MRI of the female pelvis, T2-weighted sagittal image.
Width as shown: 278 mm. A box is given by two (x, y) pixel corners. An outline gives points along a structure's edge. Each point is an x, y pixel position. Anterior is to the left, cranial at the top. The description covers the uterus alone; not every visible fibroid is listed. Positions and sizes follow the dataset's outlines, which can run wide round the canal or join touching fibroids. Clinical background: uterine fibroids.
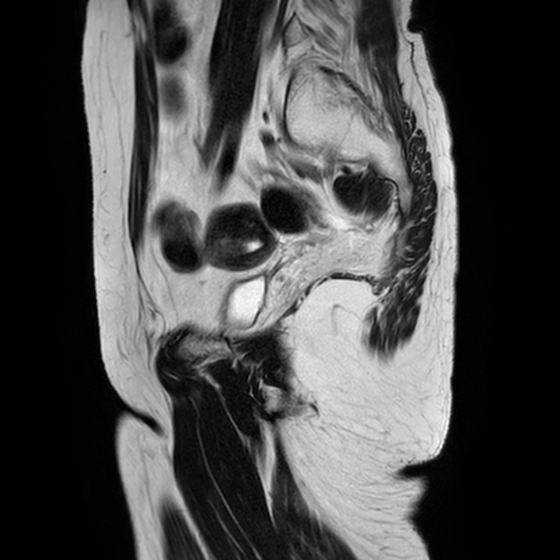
This image runs through the lateral part of the uterus, away from the endometrium. A fibroid measures 29 x 18 mm. On T2 it is hypointense relative to the myometrium.
Uterus with any fibroids: outline (275, 183) (288, 183) (320, 204) (320, 215) (314, 225) (300, 233) (289, 234) (267, 219) (261, 205) (261, 195) (264, 187).
Fibroid: outline (271, 185) (288, 192) (303, 210) (307, 224) (302, 232) (297, 234) (283, 232) (267, 219) (261, 205) (261, 195) (263, 190).